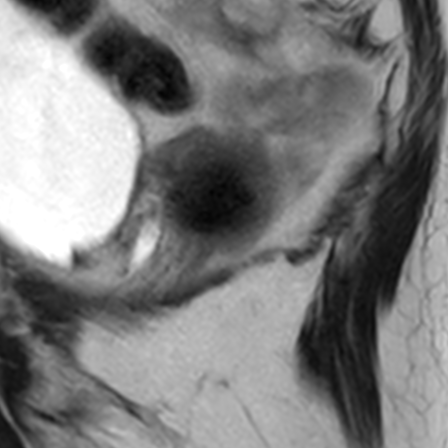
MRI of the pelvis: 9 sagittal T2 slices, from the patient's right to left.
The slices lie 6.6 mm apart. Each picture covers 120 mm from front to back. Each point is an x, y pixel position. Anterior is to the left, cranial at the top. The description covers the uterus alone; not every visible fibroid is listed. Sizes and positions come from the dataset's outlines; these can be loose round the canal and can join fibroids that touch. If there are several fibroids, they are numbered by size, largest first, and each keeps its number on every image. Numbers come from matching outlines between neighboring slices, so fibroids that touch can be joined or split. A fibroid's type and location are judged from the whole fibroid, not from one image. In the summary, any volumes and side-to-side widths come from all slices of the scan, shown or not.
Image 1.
The plane lies through the right lateral part of the uterus. One leiomyoma is recorded on this image. Leiomyoma 2 at (219, 199): 2.2 x 2.0 cm, intramural, T2 hypointense to the myometrium.
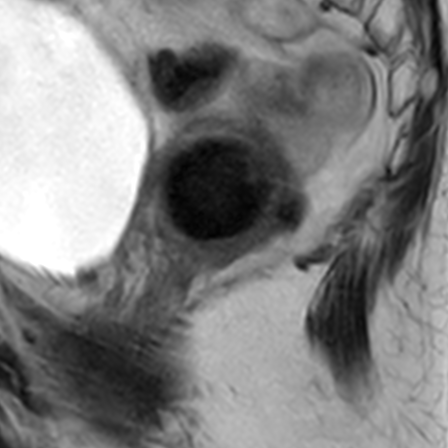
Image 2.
The slice passes through the right lateral part of the uterus. Two leiomyomas are recorded on this image. Leiomyoma 2 at (210, 195): 3.1 x 2.7 cm, intramural, T2 hypointense to the myometrium. Leiomyoma 3 at (289, 217): 9 x 7 mm, intramural/subserosal.
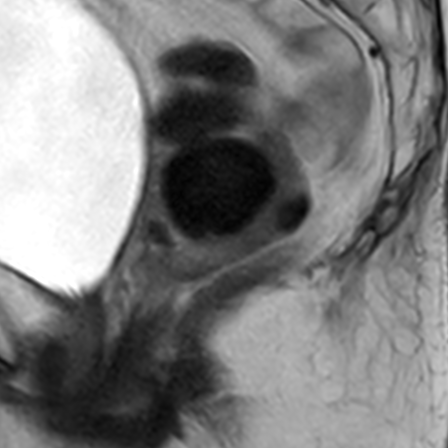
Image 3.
Level: through the right lateral part of the uterus, away from the endometrium. At least four leiomyomas are seen. Leiomyoma 1 at (184, 116): 2.4 x 1.5 cm, T2 hypointense to the myometrium. Leiomyoma 2 at (214, 188): 3.2 x 2.6 cm, intramural, T2 hypointense to the myometrium. Leiomyoma 3 at (293, 212): 1.1 x 0.7 cm, intramural/subserosal, T2 hypointense to the myometrium. Leiomyoma 4 at (155, 230): 9 x 5 mm, intramural.
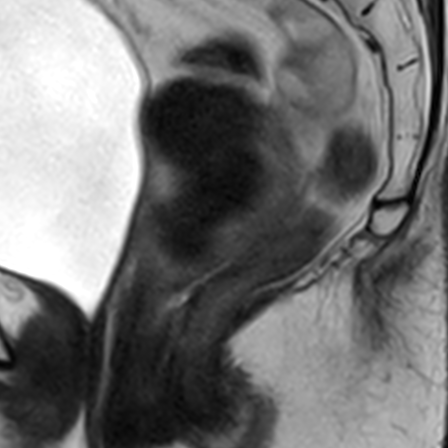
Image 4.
The plane lies through the myometrium, at the margin of the endometrial canal. At least two leiomyomas are seen. Leiomyomas 1 and 2 at (210, 133): 5.0 x 3.8 cm together, as they touch, T2 hypointense to the myometrium.
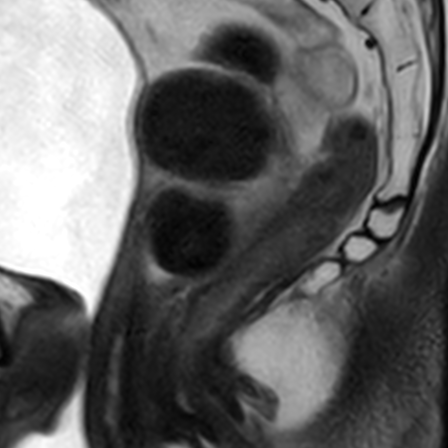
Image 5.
The slice passes through the myometrium, with the endometrium out of plane. Two leiomyomas are recorded on this image. Leiomyoma 1 at (197, 127): 3.7 x 3.2 cm, intramural/subserosal. Leiomyoma 2 at (190, 237): 2.6 x 2.4 cm, intramural. Both are T2 hypointense to the myometrium.
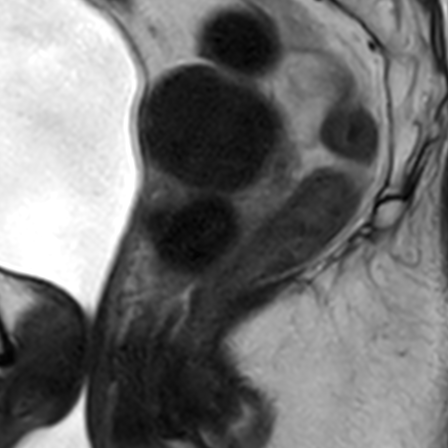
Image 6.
This image runs through the myometrium, with the endometrium out of plane. This slice shows at least two leiomyomas. Leiomyoma 1 at (221, 135): 3.7 x 3.3 cm, intramural/subserosal. Leiomyoma 2 at (204, 230): 2.4 x 2.2 cm, intramural. Both are T2 hypointense to the myometrium.
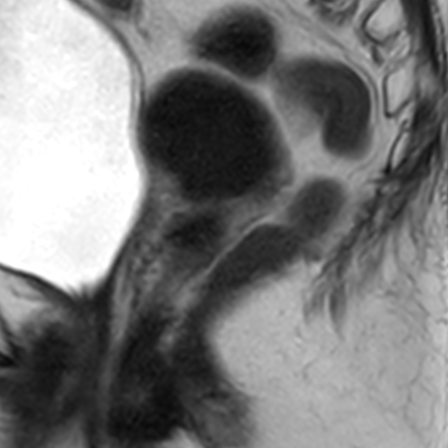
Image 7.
This image runs through the myometrium beside the endometrial canal. At least two leiomyomas are seen. Leiomyoma 1 at (215, 142): 3.7 x 3.2 cm, intramural/subserosal. Leiomyoma 2 at (199, 234): 1.9 x 1.6 cm. Both are hypointense to the myometrium on T2. Leiomyoma 1 bulges the serosal contour.
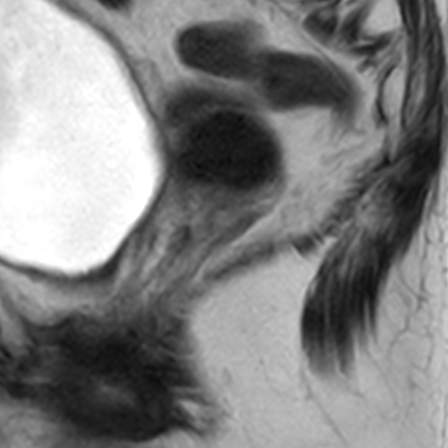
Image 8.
Level: through the cervix and its canal but beside the endometrium. One leiomyoma is recorded on this image. Leiomyoma 1 at (228, 149): 3.4 x 2.8 cm, T2 hypointense to the myometrium.
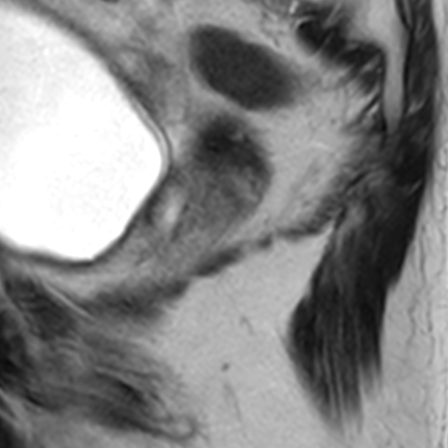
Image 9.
This image runs through the left lateral part of the uterus, away from the endometrium. At least one leiomyoma is seen. Leiomyoma 1 at (223, 147): 2.1 x 1.4 cm, T2 hypointense to the myometrium.
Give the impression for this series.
- There are at least four leiomyomas.
- Leiomyoma 1, the largest (image 7): 3.7 x 3.2 cm, intramural/subserosal, T2 hypointense to the myometrium.
- Leiomyoma 2 (image 3): 3.2 x 2.6 cm, intramural, T2 hypointense to the myometrium.
- Leiomyoma 3 (image 3): 1.1 x 0.7 cm, intramural/subserosal, T2 hypointense to the myometrium.
- Total leiomyoma volume is about 48 mL.